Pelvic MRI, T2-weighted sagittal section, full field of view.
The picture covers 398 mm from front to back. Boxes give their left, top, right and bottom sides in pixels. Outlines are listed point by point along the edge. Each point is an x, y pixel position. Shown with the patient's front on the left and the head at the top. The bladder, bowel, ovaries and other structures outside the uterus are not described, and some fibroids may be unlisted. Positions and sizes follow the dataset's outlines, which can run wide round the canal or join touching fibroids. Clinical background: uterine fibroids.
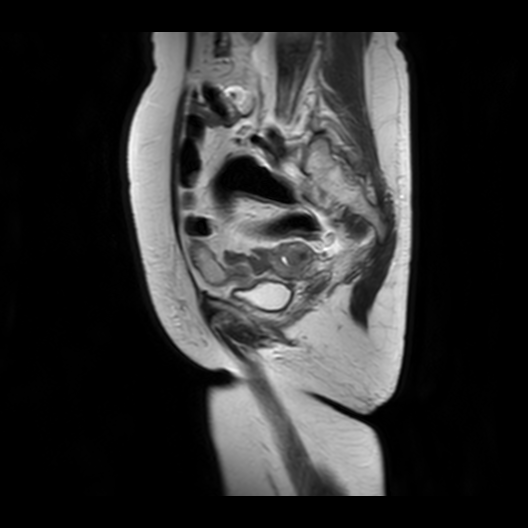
The slice passes through the uterine canal. There is a 7 x 6 mm fibroid at (303, 256).